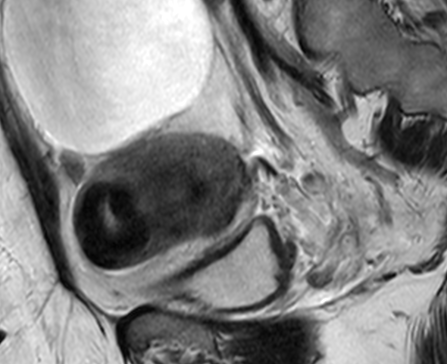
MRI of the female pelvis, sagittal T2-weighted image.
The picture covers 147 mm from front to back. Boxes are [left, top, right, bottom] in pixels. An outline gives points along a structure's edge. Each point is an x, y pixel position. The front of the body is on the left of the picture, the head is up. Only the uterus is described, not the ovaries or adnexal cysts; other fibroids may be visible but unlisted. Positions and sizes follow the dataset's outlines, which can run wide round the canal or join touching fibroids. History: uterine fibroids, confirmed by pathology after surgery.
This image runs through the lateral part of the uterus, away from the endometrium. There is a 29 x 23 mm intramural/subserosal leiomyoma at (110, 233). It bulges the serosal contour. It is T2 hypointense to the myometrium.